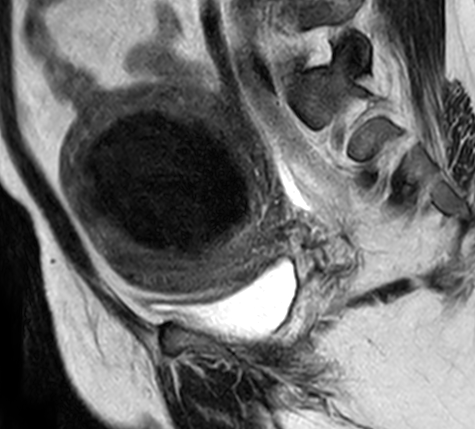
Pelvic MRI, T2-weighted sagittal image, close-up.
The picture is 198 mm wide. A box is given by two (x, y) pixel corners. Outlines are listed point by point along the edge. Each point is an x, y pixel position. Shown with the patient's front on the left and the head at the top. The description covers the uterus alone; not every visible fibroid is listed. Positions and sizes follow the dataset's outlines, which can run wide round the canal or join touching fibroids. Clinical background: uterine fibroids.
Level: through the lateral part of the uterus, away from the endometrium. A fibroid measures 7.5 x 5.9 cm. It is T2 hypointense to the myometrium.
[{"name": "uterus with any fibroids", "at": "box (60, 87)-(283, 293)"}, {"name": "fibroid", "at": "box (81, 111)-(250, 253)"}]